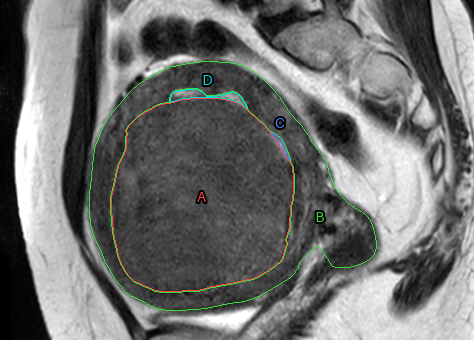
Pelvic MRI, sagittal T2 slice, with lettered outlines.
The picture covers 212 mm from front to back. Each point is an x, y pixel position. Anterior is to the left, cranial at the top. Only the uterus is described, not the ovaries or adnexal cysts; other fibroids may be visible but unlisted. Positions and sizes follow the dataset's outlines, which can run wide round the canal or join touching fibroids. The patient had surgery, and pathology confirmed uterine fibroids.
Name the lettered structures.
A: leiomyoma
B: myometrium
C: endometrial canal
D: endometrial canal
The plane lies through the endometrial canal. A submucosal leiomyoma measures 93 x 90 mm. It is T2 isointense to the myometrium.